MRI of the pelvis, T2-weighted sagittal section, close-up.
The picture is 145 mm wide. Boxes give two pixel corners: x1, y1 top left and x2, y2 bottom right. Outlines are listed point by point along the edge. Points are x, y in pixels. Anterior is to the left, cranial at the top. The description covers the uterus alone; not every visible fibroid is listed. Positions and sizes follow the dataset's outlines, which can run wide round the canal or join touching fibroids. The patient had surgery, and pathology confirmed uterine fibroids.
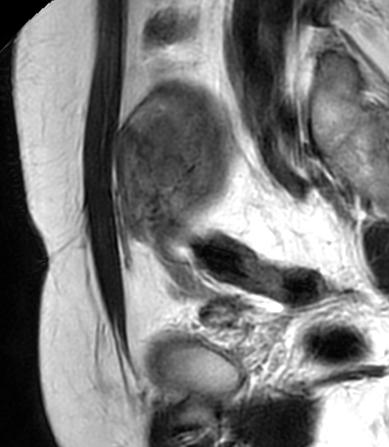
Level: through the lateral part of the uterus, away from the endometrium.
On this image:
- Uterus: outline 173,78 197,82 228,106 234,155 214,196 186,220 175,242 161,246 130,226 115,139 149,93